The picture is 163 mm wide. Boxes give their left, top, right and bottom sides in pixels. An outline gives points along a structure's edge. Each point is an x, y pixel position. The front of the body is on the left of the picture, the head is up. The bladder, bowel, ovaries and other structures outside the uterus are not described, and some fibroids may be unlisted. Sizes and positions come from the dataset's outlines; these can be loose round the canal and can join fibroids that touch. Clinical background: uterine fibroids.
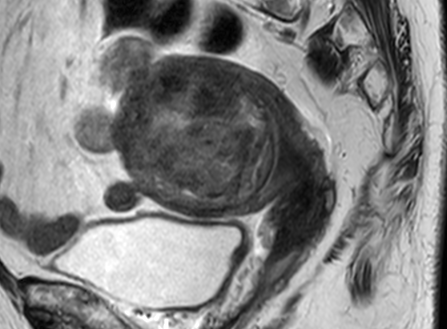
MRI of the pelvis, T2-weighted sagittal image.
Findings: Level: through the endometrial canal. There is a 5.9 x 5.4 cm transmural (submucosal/subserosal) fibroid. It takes up nearly the full thickness of the myometrium, from endometrium to serosa. It is heterogeneous on T2, with areas of lower and higher signal.
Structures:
- Whole uterus: outline (172, 56) (242, 63) (298, 107) (326, 168) (325, 212) (308, 244) (274, 252) (266, 206) (196, 216) (156, 204) (131, 180) (111, 133) (120, 96) (137, 75)
- Endometrial canal: outline (268, 108) (276, 124) (277, 140) (278, 141) (278, 156) (274, 167) (274, 172) (270, 180) (258, 193) (268, 182) (274, 164) (274, 128) (273, 123) (270, 120) (270, 115)
- Fibroid: outline (161, 71) (193, 81) (232, 77) (260, 99) (273, 128) (273, 164) (257, 193) (224, 208) (196, 208) (131, 180) (121, 160) (129, 101)
Impression: Transmural (submucosal/subserosal) uterine fibroid, 5.9 x 5.4 cm in this plane.